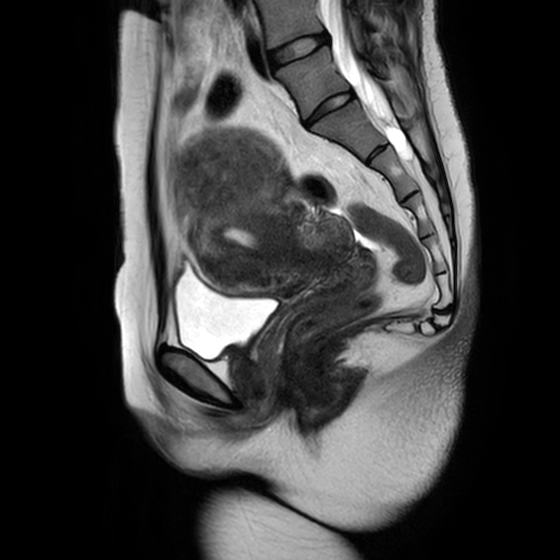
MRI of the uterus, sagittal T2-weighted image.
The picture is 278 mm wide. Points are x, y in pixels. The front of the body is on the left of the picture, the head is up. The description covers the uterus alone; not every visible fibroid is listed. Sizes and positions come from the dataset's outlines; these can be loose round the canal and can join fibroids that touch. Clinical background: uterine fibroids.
This image runs through the endometrial canal. At least two fibroids are seen. Fibroid 1: 57 x 43 mm, in the posterior body and fundus, T2 isointense to the myometrium. Fibroid 2: 24 x 19 mm, intramural/subserosal, at the posterior isthmus, T2 isointense to the myometrium.
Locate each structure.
Myometrium: (285, 222).
Endometrium: (234, 234).
Fibroid 1 lies at (222, 168).
Fibroid 2 lies at (336, 236).